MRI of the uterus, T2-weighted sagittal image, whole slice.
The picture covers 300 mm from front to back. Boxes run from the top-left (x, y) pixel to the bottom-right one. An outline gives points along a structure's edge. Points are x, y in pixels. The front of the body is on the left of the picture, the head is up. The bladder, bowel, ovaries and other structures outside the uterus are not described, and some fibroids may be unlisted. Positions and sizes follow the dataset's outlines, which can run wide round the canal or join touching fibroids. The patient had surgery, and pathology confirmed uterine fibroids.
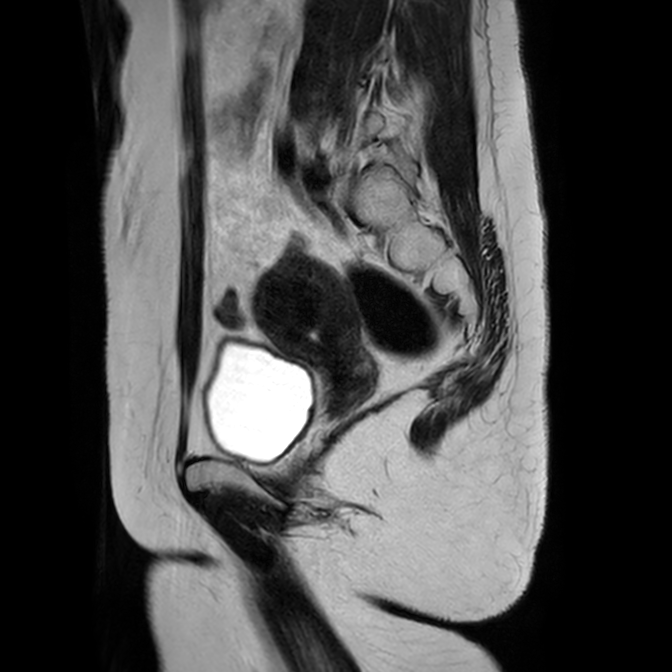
Level: through the isthmus, with most of the endometrium out of plane. There is a 30 x 26 mm intramural myoma. On T2 it is hypointense relative to the myometrium.
Whole uterus: outline 292,254 326,261 350,286 361,341 374,360 376,376 372,386 340,401 327,400 317,371 277,346 254,315 260,276.
The canal at the isthmus lies at outline 319,325 317,334 321,343 317,340 312,339 304,333 313,331.
The myoma lies at outline 283,275 307,277 320,286 324,295 324,311 320,323 313,330 289,330 265,315 265,284 270,279.